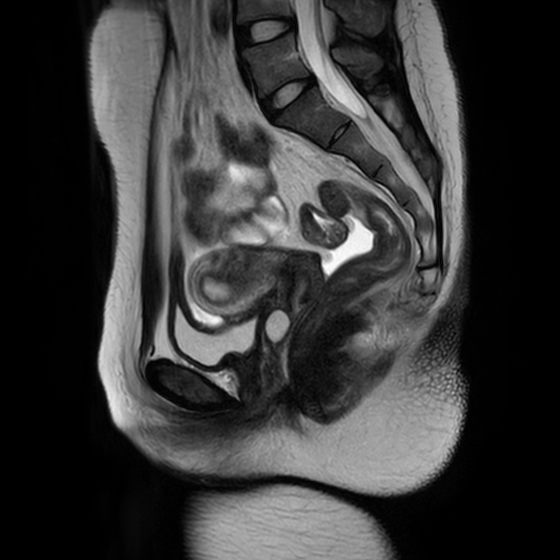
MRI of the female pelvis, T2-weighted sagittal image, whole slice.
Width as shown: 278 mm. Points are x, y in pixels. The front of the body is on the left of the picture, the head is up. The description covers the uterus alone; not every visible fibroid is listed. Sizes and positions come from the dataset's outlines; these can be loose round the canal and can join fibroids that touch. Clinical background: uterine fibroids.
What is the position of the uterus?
The uterus is anteverted.
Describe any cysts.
There is a nabothian cyst of 17 mm.
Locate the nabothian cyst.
(277, 325).
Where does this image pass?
Level: along the endocervical canal and up the endometrial canal.